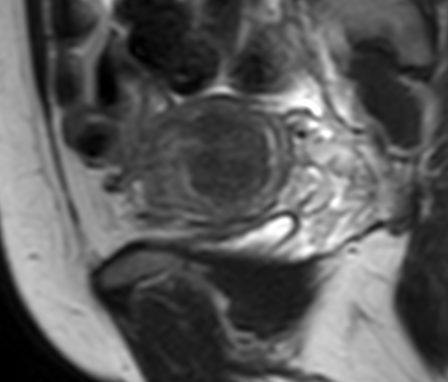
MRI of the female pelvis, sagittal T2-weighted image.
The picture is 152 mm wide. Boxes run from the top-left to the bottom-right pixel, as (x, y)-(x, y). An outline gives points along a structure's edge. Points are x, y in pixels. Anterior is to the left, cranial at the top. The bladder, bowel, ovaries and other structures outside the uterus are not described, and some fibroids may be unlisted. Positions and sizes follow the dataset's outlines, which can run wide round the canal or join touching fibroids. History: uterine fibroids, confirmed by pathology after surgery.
This image runs through the lateral part of the uterus. There is a 34 x 32 mm fibroid. On T2 it is hypointense relative to the myometrium.